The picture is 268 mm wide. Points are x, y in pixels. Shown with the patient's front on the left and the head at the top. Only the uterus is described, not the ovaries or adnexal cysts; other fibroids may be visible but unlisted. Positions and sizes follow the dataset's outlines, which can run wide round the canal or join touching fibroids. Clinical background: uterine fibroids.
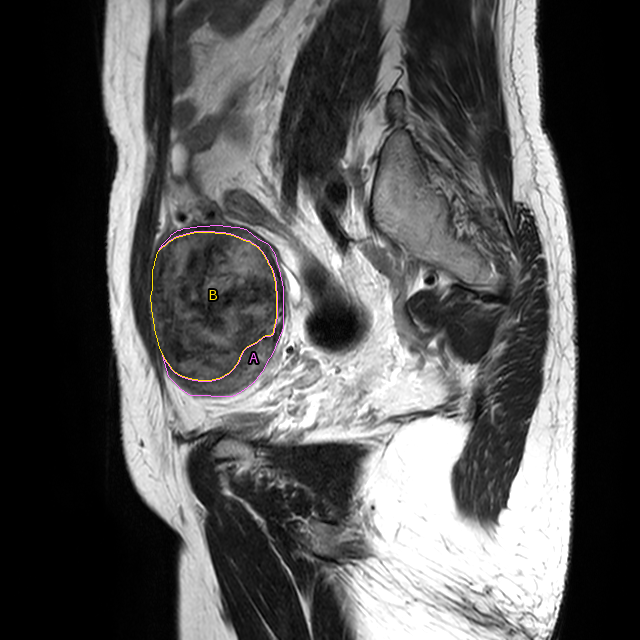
Pelvic MRI, sagittal T2-weighted image, with some structures outlined and lettered.
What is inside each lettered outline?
A: myometrium
B: myoma
The plane lies through the lateral part of the uterus. A 64 x 59 mm intramural/subserosal myoma is seen.